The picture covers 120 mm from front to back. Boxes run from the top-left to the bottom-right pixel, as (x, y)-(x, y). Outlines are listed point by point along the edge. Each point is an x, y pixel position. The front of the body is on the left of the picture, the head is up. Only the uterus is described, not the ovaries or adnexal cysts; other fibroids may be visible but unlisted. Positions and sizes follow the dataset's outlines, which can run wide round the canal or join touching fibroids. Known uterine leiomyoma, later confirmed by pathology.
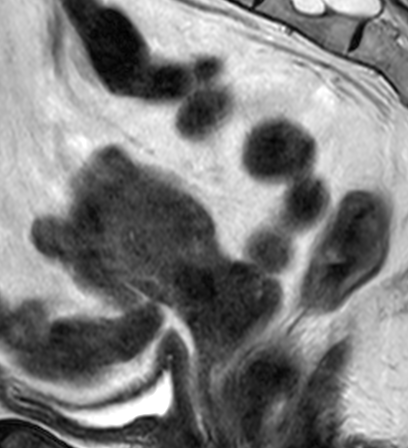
MRI of the uterus, T2-weighted sagittal image.
The plane lies through the edge of the endometrial canal. A 1.4 x 0.9 cm intramural/subserosal fibroid is seen at (195, 223). It bulges the serosal contour. It is about isointense to the myometrium on T2.